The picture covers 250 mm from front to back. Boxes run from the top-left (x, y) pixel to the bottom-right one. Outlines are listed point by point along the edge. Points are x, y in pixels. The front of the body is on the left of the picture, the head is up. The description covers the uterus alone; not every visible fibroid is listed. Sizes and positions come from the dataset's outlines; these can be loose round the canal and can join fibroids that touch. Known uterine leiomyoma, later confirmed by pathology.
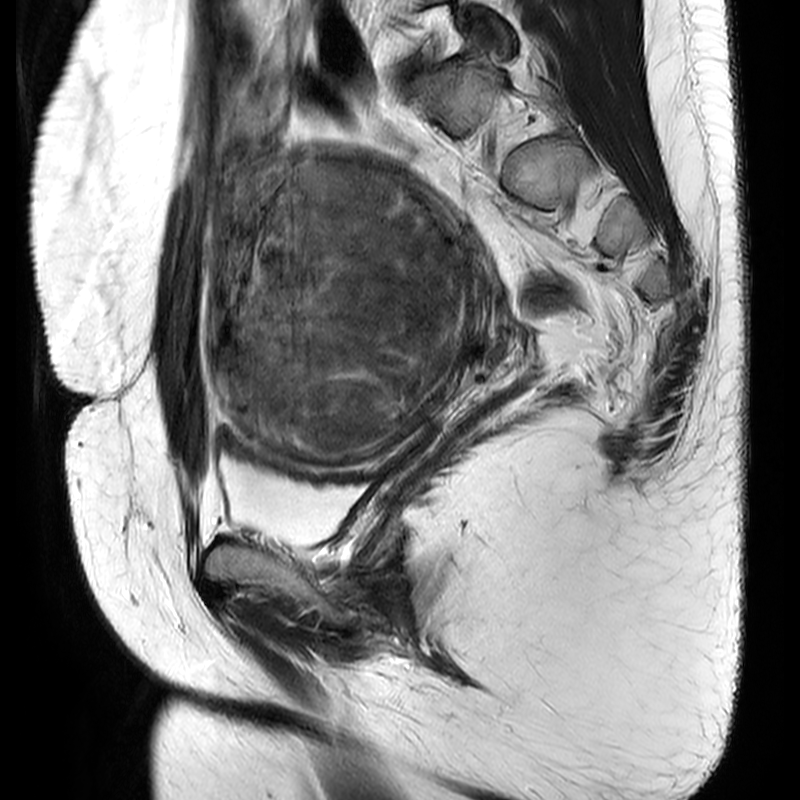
Pelvic MRI, sagittal T2-weighted image, whole slice.
Findings: Level: through the lateral part of the uterus, away from the endometrium. There is a 93 x 80 mm fibroid. It is about isointense to the myometrium on T2.
Structures:
- Uterus: outline 258,135 351,142 417,168 475,229 509,302 510,337 496,368 415,432 346,465 295,464 256,443 222,411 210,377 204,325 220,181 236,143
- Fibroid: outline 315,159 369,168 404,186 445,228 465,265 461,329 433,394 375,444 336,455 302,454 265,438 234,412 216,367 222,323 250,275 265,210 285,177
Impression: Uterine fibroid, 93 x 80 mm in this plane.